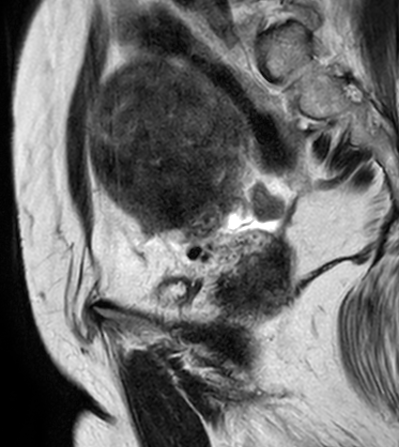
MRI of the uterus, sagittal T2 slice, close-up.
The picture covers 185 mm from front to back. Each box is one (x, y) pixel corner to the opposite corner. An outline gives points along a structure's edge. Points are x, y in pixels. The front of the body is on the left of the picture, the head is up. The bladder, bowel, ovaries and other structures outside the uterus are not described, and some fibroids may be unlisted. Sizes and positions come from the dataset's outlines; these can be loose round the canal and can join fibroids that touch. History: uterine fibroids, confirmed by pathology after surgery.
This image runs through the lateral part of the uterus, away from the endometrium. There is a 68 x 56 mm intramural fibroid.
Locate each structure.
The uterus (part 1) occupies box (89, 64) to (249, 237).
The uterus (part 2) is seen at box (212, 239) to (293, 314).
The fibroid lies at box (98, 85) to (227, 213).